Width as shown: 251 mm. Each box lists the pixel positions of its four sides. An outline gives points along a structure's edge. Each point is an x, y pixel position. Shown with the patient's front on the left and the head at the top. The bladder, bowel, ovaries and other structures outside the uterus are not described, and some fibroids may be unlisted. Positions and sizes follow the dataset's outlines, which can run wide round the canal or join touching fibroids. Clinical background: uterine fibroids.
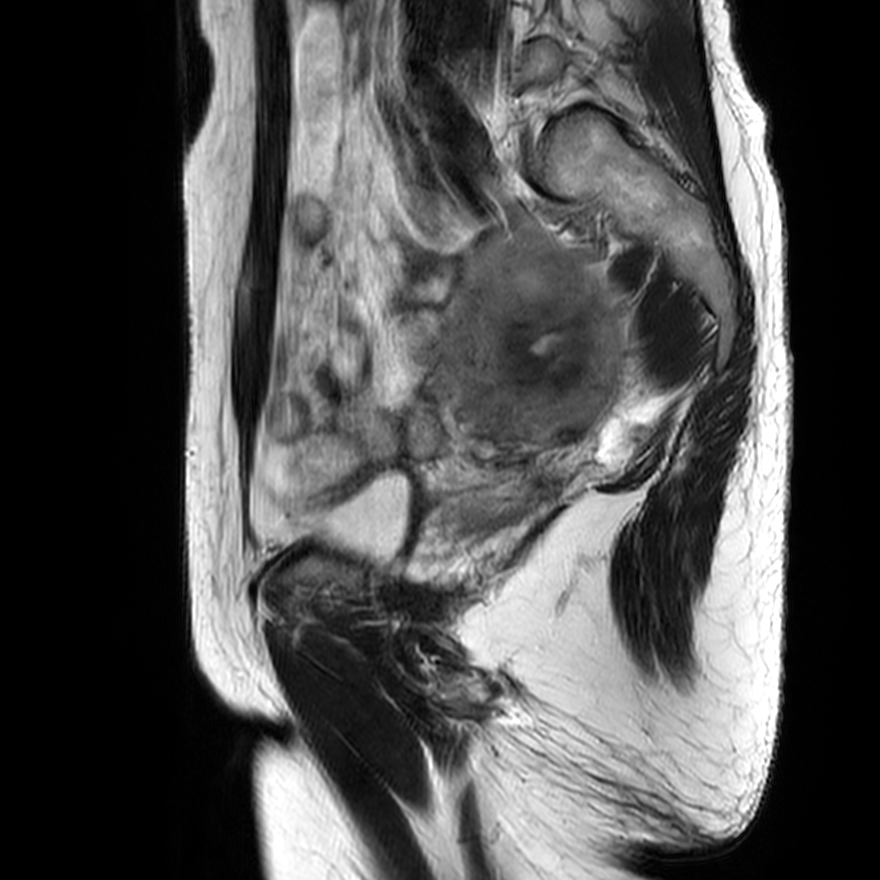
MRI of the female pelvis, sagittal T2 slice.
This image runs through the myometrium, at the margin of the endometrial canal. An intramural fibroid measures 9 x 8 mm. It is T2 hypointense to the myometrium.
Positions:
- Whole uterus: outline (521, 221) (547, 228) (597, 280) (624, 343) (610, 410) (565, 447) (463, 431) (454, 413) (462, 404) (459, 382) (435, 345) (464, 300) (480, 235)
- Endometrium: outline (551, 333) (558, 334) (562, 338) (560, 339) (560, 341) (550, 341) (547, 344) (544, 355) (536, 354) (530, 351) (537, 341) (542, 337)
- Fibroid: box left=552, top=362, right=582, bottom=391